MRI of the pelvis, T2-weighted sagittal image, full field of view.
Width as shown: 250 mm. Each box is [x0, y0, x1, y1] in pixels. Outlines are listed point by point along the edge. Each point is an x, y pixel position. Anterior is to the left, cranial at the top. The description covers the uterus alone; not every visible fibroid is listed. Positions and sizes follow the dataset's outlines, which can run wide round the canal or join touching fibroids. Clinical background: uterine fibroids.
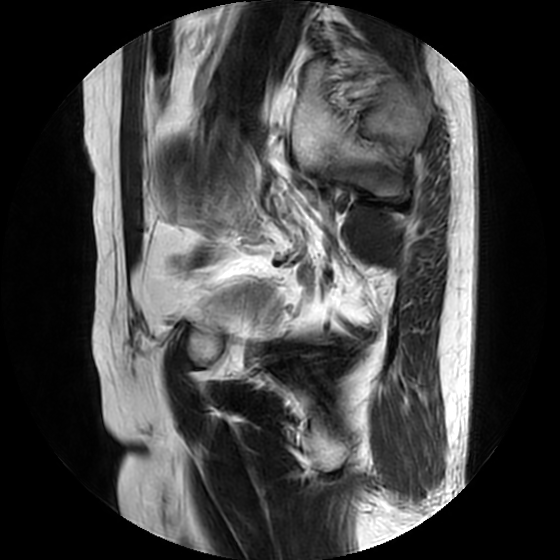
This image runs through the lateral part of the uterus, away from the endometrium. There is a 13 x 12 mm myoma. On T2 it is hypointense relative to the myometrium.
Structures:
- Uterus: box [149, 130, 254, 238]
- Myoma: box [183, 163, 207, 190]